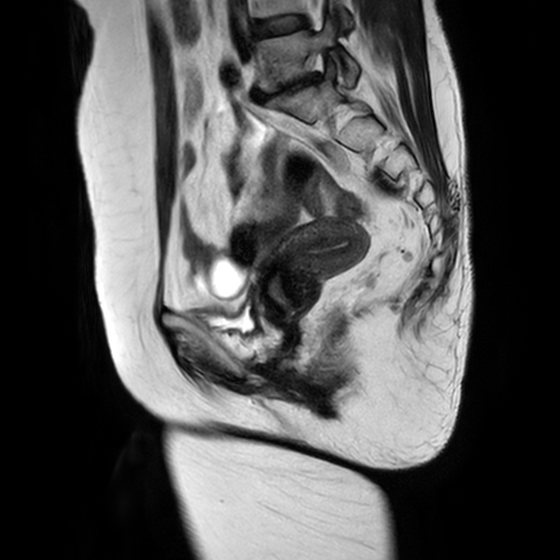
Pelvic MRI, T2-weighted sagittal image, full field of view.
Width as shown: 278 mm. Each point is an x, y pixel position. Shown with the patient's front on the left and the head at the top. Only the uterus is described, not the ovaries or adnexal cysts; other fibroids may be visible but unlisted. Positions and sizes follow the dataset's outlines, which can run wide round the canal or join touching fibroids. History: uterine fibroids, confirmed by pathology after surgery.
The slice passes along the endocervical canal and up the endometrial canal. The uterus lies retroverted.
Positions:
- Myometrium: (303, 274)
- Endocervical canal: (275, 289)
- Endometrial canal: (339, 246)